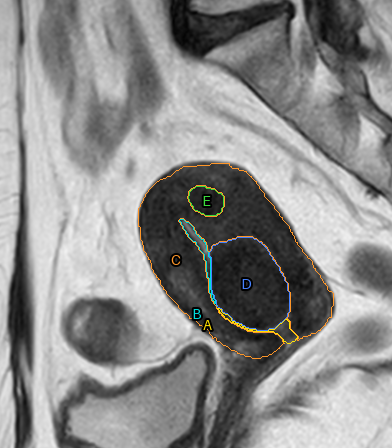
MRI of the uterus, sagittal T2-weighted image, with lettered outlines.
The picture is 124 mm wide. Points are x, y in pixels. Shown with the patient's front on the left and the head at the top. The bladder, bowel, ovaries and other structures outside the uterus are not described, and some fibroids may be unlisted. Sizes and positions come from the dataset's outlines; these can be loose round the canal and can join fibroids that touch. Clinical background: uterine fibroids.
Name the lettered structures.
A: endocervical canal
B: endometrial canal
C: myometrium and cervical stroma
D: myoma 1
E: myoma 2
Level: along the endocervical canal and up the endometrial canal. Size of the uterus in this plane: 71 x 50 mm, myomas included. This slice shows at least two myomas. Myoma 1 at (247, 285): 33 x 24 mm, submucosal. Myoma 2 at (208, 201): 12 x 9 mm, intramural, in the posterior fundus. Both are T2 hypointense to the myometrium.